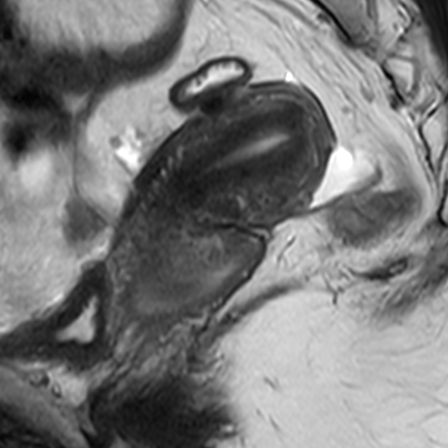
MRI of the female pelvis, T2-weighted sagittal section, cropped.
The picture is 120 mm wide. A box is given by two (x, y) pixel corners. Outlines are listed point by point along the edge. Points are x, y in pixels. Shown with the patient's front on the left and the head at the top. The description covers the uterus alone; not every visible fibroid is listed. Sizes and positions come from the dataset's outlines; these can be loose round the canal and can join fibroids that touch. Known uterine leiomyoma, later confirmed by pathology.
This image runs through the body of the uterus and its endometrium. This slice shows at least four fibroids. Fibroid 1 at (291, 112): 7 x 7 mm. Fibroid 2 at (212, 102): 8 x 6 mm, intramural/subserosal, in the anterior body. Fibroid 3 at (230, 208): 9 x 4 mm, intramural, in the posterior body just above the isthmus. Fibroid 4 at (197, 197): 6 x 5 mm, intramural.